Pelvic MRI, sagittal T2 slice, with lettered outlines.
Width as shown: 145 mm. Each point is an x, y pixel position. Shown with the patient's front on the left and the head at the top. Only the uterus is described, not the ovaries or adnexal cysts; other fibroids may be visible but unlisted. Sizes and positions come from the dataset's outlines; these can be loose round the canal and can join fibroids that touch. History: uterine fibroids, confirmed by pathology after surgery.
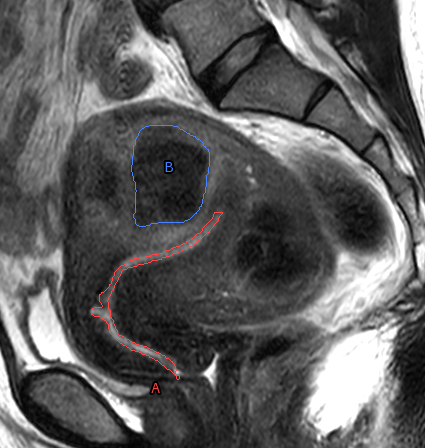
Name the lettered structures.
A: endometrial and endocervical canal
B: leiomyoma 2
The slice passes through the endometrial and endocervical canals. Retroverted uterus. Three leiomyomas are recorded on this image. Leiomyoma 1 at (277, 256): 34 x 33 mm, intramural, at the posterior fundus, heterogeneous T2 signal. Leiomyoma 2 at (169, 166): 37 x 30 mm, intramural, high in the anterior body, near the fundus, T2 hypointense to the myometrium. Leiomyoma 3 at (105, 190): 17 x 12 mm, intramural, in the anterior body, T2 hypointense to the myometrium.